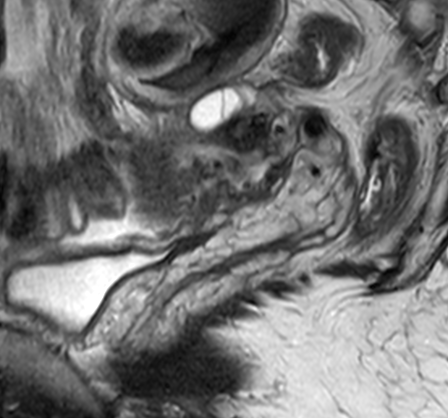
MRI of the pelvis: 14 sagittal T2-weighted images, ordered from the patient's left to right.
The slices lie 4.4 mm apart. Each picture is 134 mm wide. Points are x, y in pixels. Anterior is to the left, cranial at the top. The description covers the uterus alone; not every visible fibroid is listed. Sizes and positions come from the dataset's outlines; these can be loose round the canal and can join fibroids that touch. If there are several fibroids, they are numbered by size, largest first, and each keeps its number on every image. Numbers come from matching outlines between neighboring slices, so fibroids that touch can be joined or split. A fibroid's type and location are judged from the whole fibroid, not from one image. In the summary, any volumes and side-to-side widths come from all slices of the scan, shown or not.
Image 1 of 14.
The plane lies through the left lateral part of the uterus, away from the endometrium.
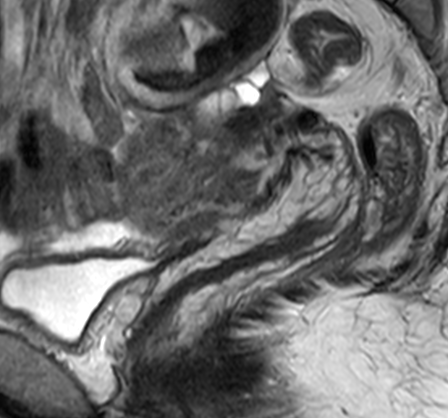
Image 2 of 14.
The plane lies through the left lateral part of the uterus, away from the endometrium.
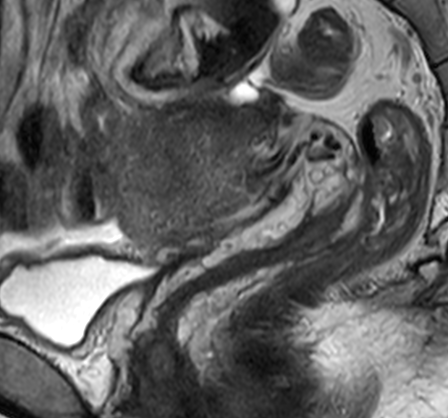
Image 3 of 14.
The slice passes through the left lateral part of the uterus.
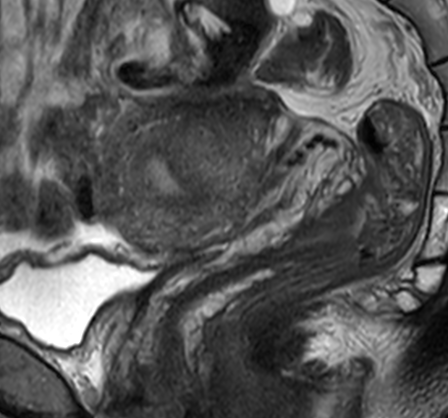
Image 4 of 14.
The slice passes through the endometrial canal. At least one fibroid is seen. Fibroid 2 at (228, 141): 25 x 15 mm, intramural, in the posterior body just above the isthmus, T2 isointense to the myometrium.
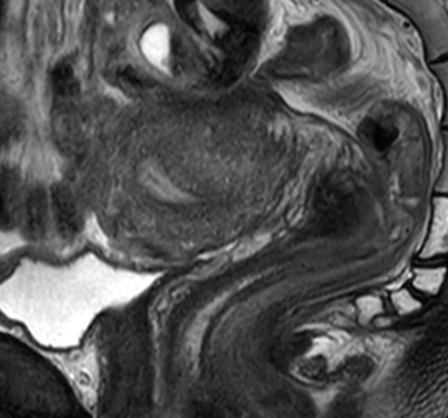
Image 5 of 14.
The slice passes through the body of the uterus and its endometrium. At least one fibroid is seen. Fibroid 2 at (238, 141): 26 x 15 mm, intramural, in the posterior body just above the isthmus, T2 isointense to the myometrium.
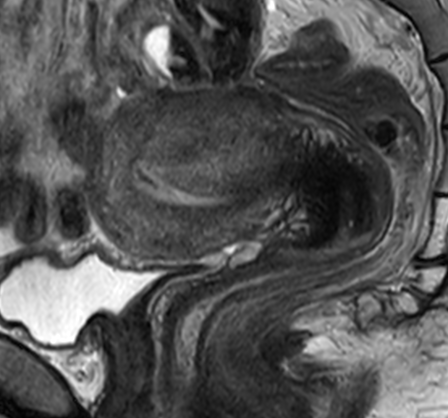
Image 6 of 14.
The plane lies through the endometrial and endocervical canals.
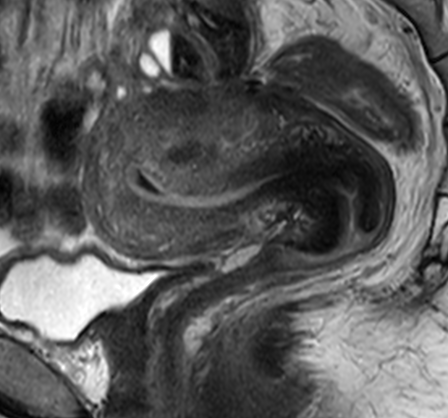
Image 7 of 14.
This image runs through the endometrial and endocervical canals. One fibroid is recorded on this image. Fibroid 4 at (183, 154): 11 x 8 mm, intramural, in the posterior uterine body, T2 hypointense to the myometrium.
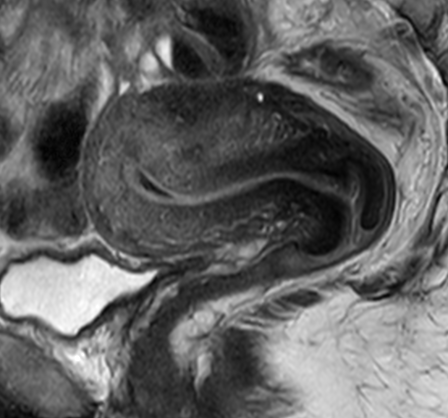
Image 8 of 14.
The slice passes through the endometrial and endocervical canals. Two fibroids are recorded on this image. Fibroid 1 at (185, 105): 11 x 8 mm, in the posterior uterine body, T2 hypointense to the myometrium. Fibroid 4 at (194, 154): 8 x 7 mm, intramural, in the posterior uterine body.
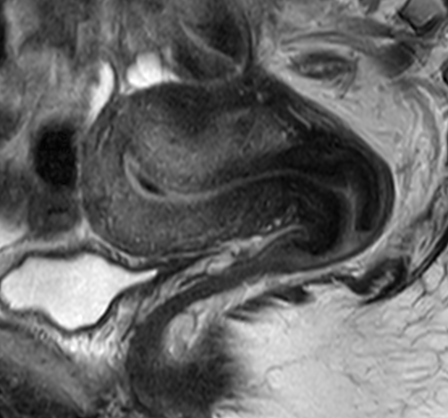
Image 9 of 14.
This image runs through the endometrial and endocervical canals. One fibroid is recorded on this image. Fibroid 1 at (191, 109): 19 x 16 mm, intramural, in the posterior body, T2 hypointense to the myometrium. The distance from fibroid 1 to the endometrium is 15 mm. This slice cuts fibroid 1 off-center. Endometrial thickness is about 5 mm here.
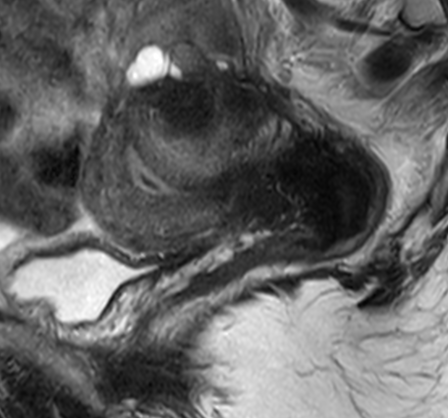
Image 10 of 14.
The slice passes through the endometrial and endocervical canals. Two fibroids are recorded on this image. Fibroid 1 at (190, 109): 17 x 16 mm, intramural, in the posterior uterine body. Fibroid 3 at (245, 104): 14 x 10 mm, intramural, in the posterior body just above the isthmus. Both are T2 hypointense to the myometrium. This slice cuts fibroid 1 off-center.
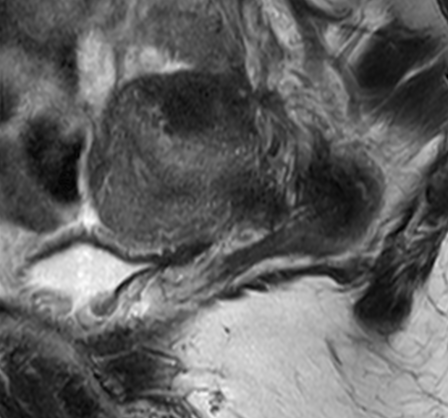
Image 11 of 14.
This image runs through the myometrium, at the margin of the endometrial canal. At least one fibroid is seen. Fibroid 1 at (201, 112): 28 x 19 mm, intramural, in the posterior uterine body, T2 hypointense to the myometrium.
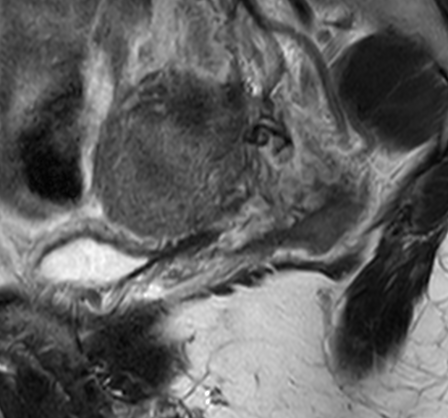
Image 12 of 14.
Level: through the right lateral part of the uterus, away from the endometrium. One fibroid is recorded on this image. Fibroid 1 at (219, 110): 24 x 15 mm, intramural, in the posterior body, T2 hypointense to the myometrium.
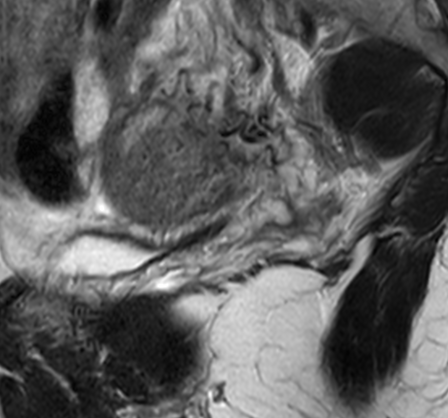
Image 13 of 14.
Level: through the right lateral part of the uterus.
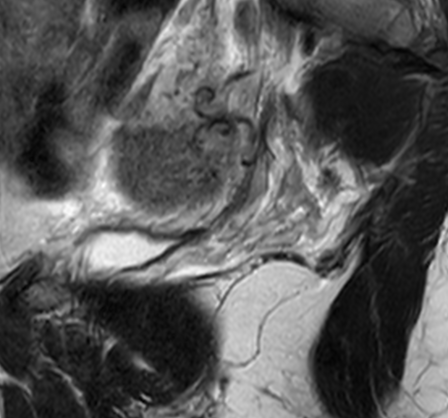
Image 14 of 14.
Level: through the right lateral part of the uterus.
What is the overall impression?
- Anteverted uterus.
- With any fibroids the uterus measures about 93 x 62 x 62 mm (two sagittal diameters x width) and 150 mL.
- There are at least four fibroids.
- Fibroid 1, the largest (image 11): 28 x 19 x 22 mm, intramural, in the posterior uterine body, T2 hypointense to the myometrium.
- Fibroid 2 (image 5): 26 x 15 mm, intramural, in the posterior body just above the isthmus, T2 isointense to the myometrium.
- Fibroid 3 (image 10): 14 x 10 mm, intramural, low in the posterior body, near the isthmus, T2 hypointense to the myometrium.
- Total fibroid volume is about 8 mL.
- The diagnosis of leiomyoma was confirmed by pathology.